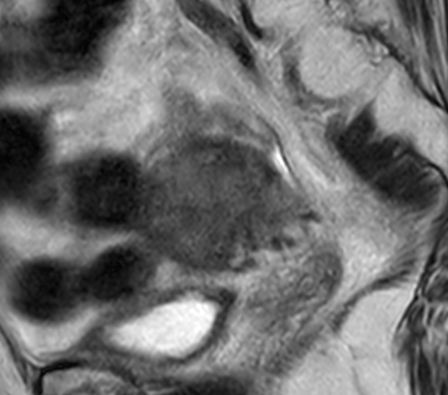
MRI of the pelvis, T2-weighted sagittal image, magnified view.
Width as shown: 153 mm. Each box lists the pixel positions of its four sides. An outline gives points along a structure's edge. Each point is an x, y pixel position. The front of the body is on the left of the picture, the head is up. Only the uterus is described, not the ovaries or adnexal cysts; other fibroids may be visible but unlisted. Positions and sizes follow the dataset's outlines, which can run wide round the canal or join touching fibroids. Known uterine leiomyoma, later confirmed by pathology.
The slice passes through the lateral part of the uterus, away from the endometrium.
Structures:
- Uterus with any fibroids: box left=136, top=138, right=306, bottom=263